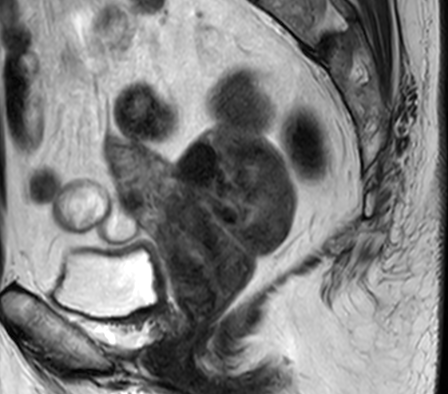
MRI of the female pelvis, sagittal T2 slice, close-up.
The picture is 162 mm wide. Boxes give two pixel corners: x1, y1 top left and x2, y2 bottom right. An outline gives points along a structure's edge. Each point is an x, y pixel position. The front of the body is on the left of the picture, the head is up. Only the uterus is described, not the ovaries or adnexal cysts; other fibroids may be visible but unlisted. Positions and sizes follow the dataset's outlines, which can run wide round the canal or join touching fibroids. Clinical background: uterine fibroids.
This image runs through the endocervical canal, with the endometrium out of plane. This slice shows at least two fibroids. Fibroid 1: 51 x 34 mm, heterogeneous T2 signal. Fibroid 2: 9 x 8 mm, intramural/subserosal.
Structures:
- Uterus with any fibroids: box x1=104 y1=124 x2=294 y2=315
- Endocervical canal: outline 183,231 203,246 210,257 218,288 223,294 226,293 217,305 217,294 210,285 210,280 205,276 203,265 191,262 182,257 181,235
- Fibroid 1: box x1=176 y1=124 x2=294 y2=256
- Fibroid 2: box x1=120 y1=190 x2=142 y2=210